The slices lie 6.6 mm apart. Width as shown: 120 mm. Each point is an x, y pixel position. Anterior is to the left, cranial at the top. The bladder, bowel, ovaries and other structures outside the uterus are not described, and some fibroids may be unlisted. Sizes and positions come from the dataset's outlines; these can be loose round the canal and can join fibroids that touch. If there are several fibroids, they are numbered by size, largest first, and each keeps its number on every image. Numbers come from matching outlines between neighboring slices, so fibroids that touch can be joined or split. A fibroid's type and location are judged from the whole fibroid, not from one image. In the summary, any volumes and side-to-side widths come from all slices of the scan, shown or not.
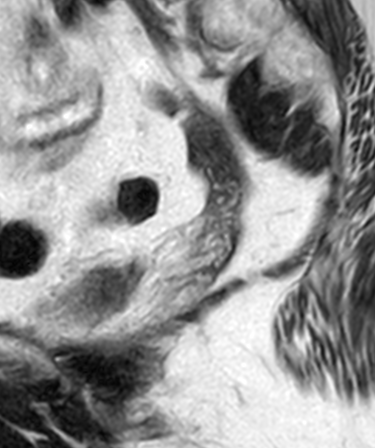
MRI of the female pelvis: 6 sagittal T2-weighted images, ordered from the patient's left to right.
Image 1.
The plane lies through the left lateral part of the uterus. Points: myometrium (207, 143).
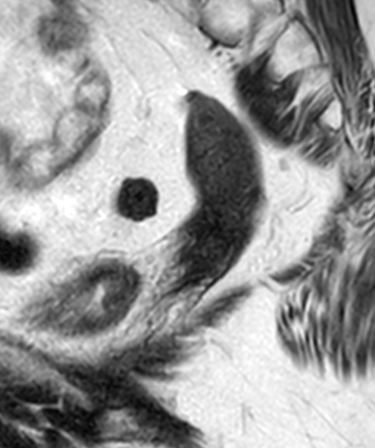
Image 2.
The slice passes through the myometrium beside the endometrial canal. At least one fibroid is seen. Fibroid 2: 7 x 6 mm, intramural. Points: myometrium (224, 165), fibroid 2 (207, 120).
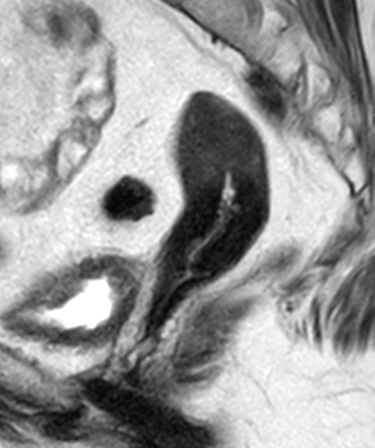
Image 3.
The plane lies along the endocervical canal and up the endometrial canal. Points: myometrium (215, 139), endometrial canal (226, 210).
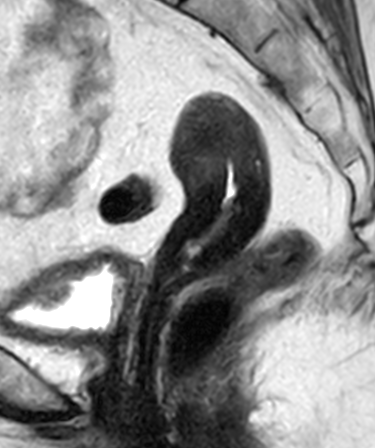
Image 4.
Level: along the endocervical canal and up the endometrial canal. Points: myometrium (213, 129), endocervical canal (216, 232).
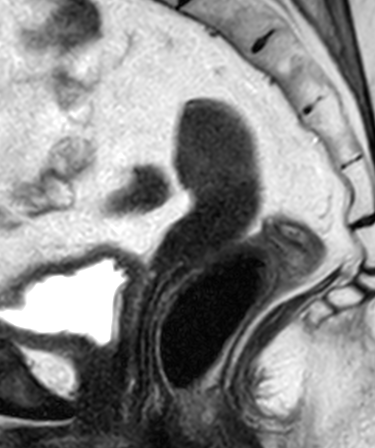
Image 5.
The slice passes through the myometrium beside the endometrial canal. Points: myometrium (216, 154).
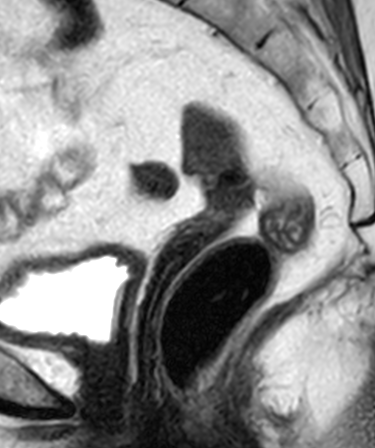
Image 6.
The plane lies through the right lateral part of the uterus, away from the endometrium. At least one fibroid is seen. Fibroid 1: 8 x 5 mm, intramural. Points: myometrium (213, 142), fibroid 1 (227, 176).
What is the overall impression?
- The uterus measures 62 x 37 mm on its largest sagittal section.
- At least two fibroids are recorded.
- Fibroid 1, the largest (image 6): 8 x 5 mm, intramural.
- Fibroid 2 (image 2): 7 x 6 mm, intramural.